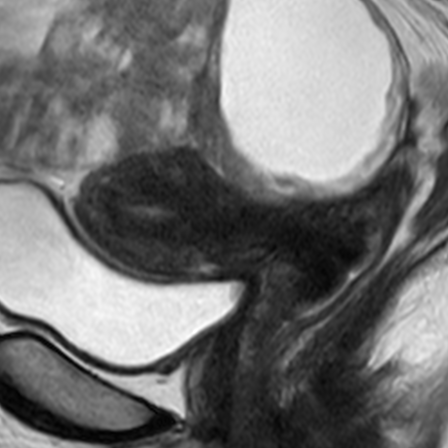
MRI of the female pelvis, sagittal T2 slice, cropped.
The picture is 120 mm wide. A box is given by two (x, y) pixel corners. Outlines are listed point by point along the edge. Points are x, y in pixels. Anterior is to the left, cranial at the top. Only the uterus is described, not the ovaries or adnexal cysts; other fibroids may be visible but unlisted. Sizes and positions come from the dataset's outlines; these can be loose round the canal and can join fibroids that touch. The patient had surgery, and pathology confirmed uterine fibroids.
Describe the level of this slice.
The plane lies through the myometrium, at the margin of the endometrial canal.
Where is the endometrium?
Box (126, 204)-(171, 218).